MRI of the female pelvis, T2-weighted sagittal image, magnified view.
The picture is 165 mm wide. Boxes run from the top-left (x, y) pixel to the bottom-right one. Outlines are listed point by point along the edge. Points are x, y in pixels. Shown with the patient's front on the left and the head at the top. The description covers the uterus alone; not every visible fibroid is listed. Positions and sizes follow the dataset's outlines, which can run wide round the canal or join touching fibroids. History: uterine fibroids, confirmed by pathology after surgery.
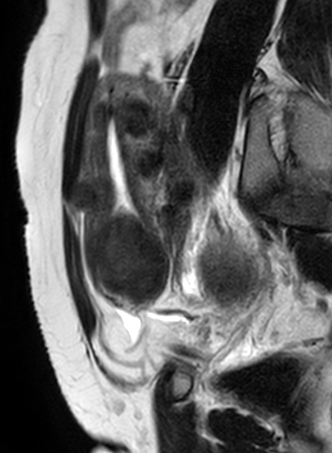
The slice passes through the endometrial canal. At least seven myomas are seen. Myoma 1: 4.6 x 3.4 cm, transmural (submucosal/subserosal), T2 hypointense to the myometrium. Myoma 2: 2.0 x 1.7 cm, at the posterior fundus, T2 hypointense to the myometrium. Myoma 3: 1.5 x 1.3 cm, intramural, in the posterior uterine body, T2 hypointense to the myometrium. Myoma 4: 1.4 x 1.2 cm, intramural, in the posterior body, T2 hypointense to the myometrium. Myoma 5: 1.4 x 1.2 cm, intramural/subserosal, T2 hypointense to the myometrium. Myoma 6: 1.2 x 1.0 cm, T2 hypointense to the myometrium. Myoma 7: 1.0 x 0.5 cm, in the posterior body. Myoma 1 takes up nearly the full thickness of the myometrium, from endometrium to serosa.
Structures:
- Whole uterus: box (70, 72) to (206, 311)
- Endometrial canal: outline 113,114 116,140 124,165 125,186 141,222 132,215 111,217 116,191 108,171 106,131
- Myoma 1: box (98, 215) to (163, 301)
- Myoma 2: box (124, 97) to (156, 135)
- Myoma 3: box (136, 150) to (162, 177)
- Myoma 4: box (171, 180) to (197, 204)
- Myoma 5: box (70, 181) to (93, 207)
- Myoma 6: box (93, 101) to (112, 123)
- Myoma 7: box (160, 204) to (179, 214)